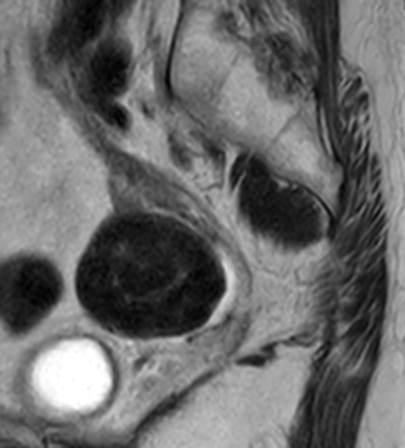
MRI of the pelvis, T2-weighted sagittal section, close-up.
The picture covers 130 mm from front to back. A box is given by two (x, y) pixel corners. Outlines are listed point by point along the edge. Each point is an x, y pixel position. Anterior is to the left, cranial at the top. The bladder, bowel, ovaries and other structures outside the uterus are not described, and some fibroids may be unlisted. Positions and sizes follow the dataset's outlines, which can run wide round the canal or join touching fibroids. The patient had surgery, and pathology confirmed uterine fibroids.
This image runs through the myometrium, at the margin of the endometrial canal. There is a 4.8 x 4.2 cm fibroid at the anterior isthmus. It is T2 hypointense to the myometrium.
The uterus with any fibroids occupies box (76, 158)-(246, 357).
The endometrium is seen at outline (150, 210) (163, 210) (168, 214) (175, 216) (178, 218) (181, 218) (182, 220) (186, 221) (197, 231) (196, 231) (192, 227) (191, 227) (185, 221) (184, 221) (179, 218) (177, 218) (174, 216) (170, 216) (168, 214) (164, 214) (163, 213) (159, 213) (157, 211) (149, 211).
Fibroid: box (76, 213)-(224, 339).